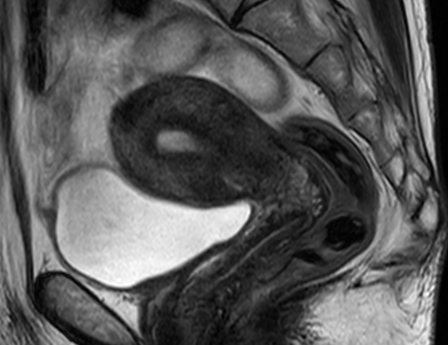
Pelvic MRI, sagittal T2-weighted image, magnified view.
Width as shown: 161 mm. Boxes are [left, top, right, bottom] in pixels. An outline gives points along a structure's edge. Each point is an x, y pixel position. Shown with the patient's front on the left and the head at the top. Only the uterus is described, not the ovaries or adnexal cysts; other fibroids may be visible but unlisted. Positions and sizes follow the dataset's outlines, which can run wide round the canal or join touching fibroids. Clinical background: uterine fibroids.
The slice passes through the endometrial canal. An intramural leiomyoma in the posterior body at (223, 110) measures 6 x 4 mm.